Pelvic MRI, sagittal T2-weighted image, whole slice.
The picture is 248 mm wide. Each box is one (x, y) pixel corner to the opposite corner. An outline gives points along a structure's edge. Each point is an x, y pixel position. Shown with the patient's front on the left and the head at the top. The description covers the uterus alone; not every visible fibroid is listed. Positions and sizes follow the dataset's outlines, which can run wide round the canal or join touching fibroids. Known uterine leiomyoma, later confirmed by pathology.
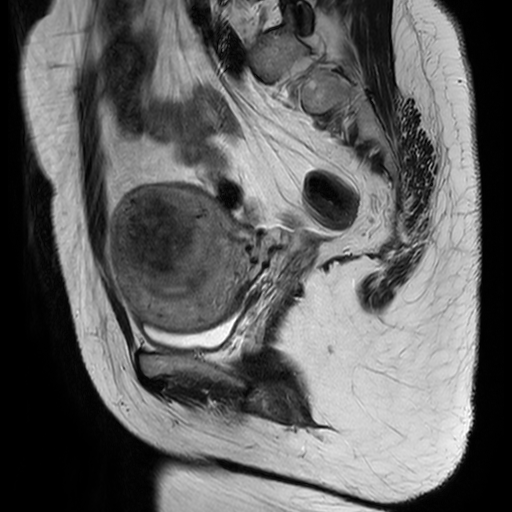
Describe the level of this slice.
The plane lies through the myometrium, at the margin of the endometrial canal.
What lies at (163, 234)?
Leiomyoma.
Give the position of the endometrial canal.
Box (164, 287) to (185, 292).
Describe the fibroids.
A 3.6 x 3.0 cm intramural leiomyoma is seen in the posterior body just below the fundus. On T2 it is hypointense relative to the myometrium.